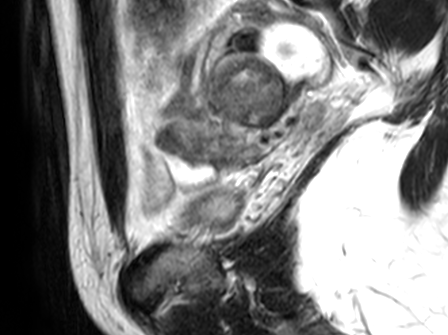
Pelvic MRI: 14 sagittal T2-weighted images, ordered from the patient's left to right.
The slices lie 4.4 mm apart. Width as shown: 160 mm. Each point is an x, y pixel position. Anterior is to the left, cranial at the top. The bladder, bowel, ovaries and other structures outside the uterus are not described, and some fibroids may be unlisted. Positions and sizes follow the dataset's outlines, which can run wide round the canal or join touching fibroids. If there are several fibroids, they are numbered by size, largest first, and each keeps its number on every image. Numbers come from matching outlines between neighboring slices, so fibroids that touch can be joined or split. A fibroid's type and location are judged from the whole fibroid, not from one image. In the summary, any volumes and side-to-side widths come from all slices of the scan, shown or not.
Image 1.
Level: through the left lateral part of the uterus, away from the endometrium. Points: myometrium (205, 144).
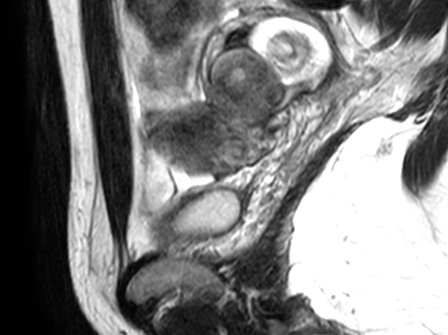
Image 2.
This image runs through the left lateral part of the uterus. Points: myometrium (199, 138).
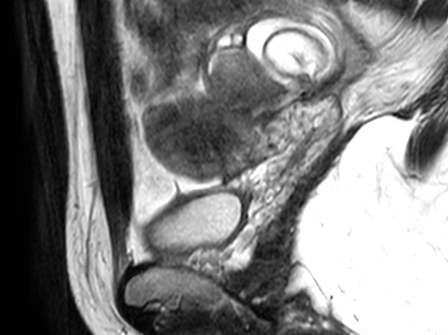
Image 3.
This image runs through the left lateral part of the uterus. Points: myometrium (191, 137).
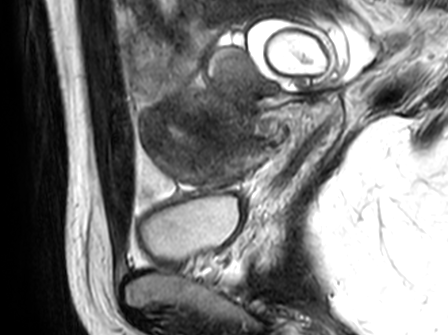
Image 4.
Level: through the edge of the endometrial canal. Points: myometrium (224, 140), endometrial canal (178, 134).
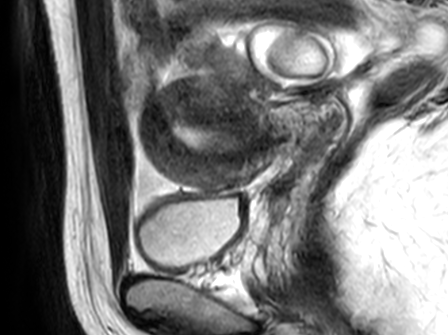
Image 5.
The plane lies through the body of the uterus and its endometrium. Points: myometrium (213, 103), endometrial canal (199, 140).
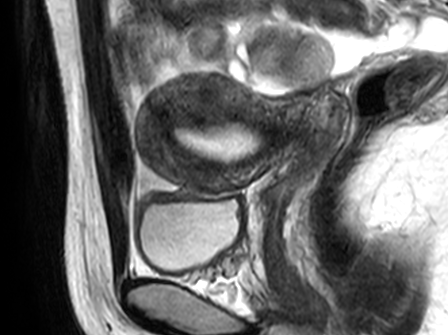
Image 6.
The slice passes through the body of the uterus and its endometrium. Points: cervical stroma (307, 126), endometrial canal (224, 142).
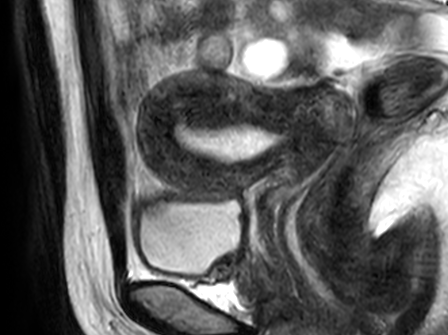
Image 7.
The slice passes through the endometrial canal. Points: cervical stroma (310, 119), endometrial canal (238, 142).
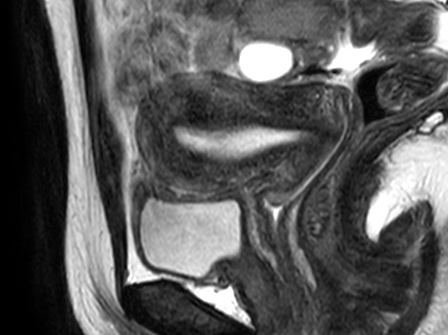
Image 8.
Level: through the body of the uterus and its endometrium. Points: myometrium (214, 102), endometrial canal (237, 142).
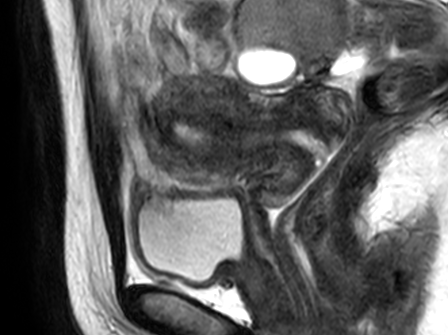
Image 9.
This image runs along the endocervical canal and up the endometrial canal. A 2 mm nabothian cyst is seen. Points: myometrium (228, 114), endocervical canal (317, 149), endometrial canal (186, 133), nabothian cyst (317, 163).
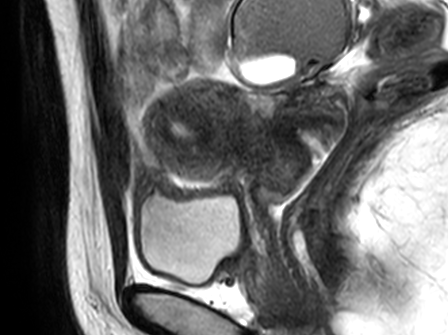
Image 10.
The slice passes through the endocervical canal and the edge of the endometrial canal. A 2 mm nabothian cyst is seen. Points: myometrium (234, 127), endocervical canal (320, 148), endometrial canal (178, 129), nabothian cyst (316, 161).
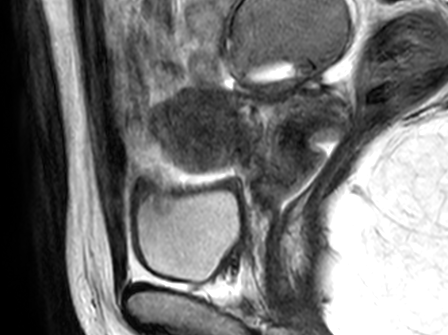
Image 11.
This image runs through the cervix and its canal but beside the endometrium. Points: myometrium (202, 130), endocervical canal (322, 141).
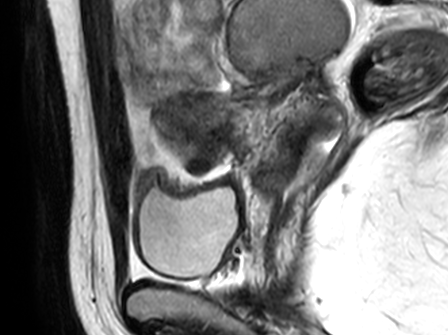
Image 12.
The slice passes through the right lateral part of the uterus, away from the endometrium. An 8 x 6 mm subserosal fibroid is seen off the anterior body. It is larger on neighboring slices. Points: myometrium (192, 126), fibroid (198, 168).
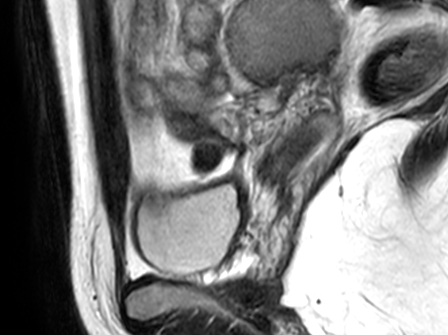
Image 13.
The plane lies through the right lateral part of the uterus. A subserosal fibroid off the anterior body measures 13 x 11 mm. On T2 it is hypointense relative to the myometrium. Points: cervical stroma (301, 144), fibroid (207, 155).
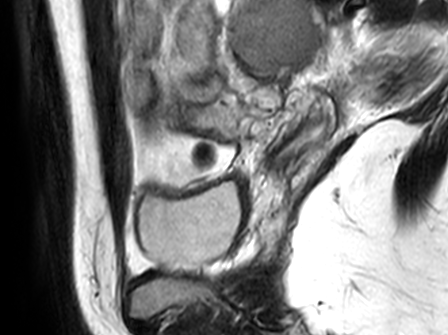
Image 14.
This image runs through a fibroid, away from the endometrium. A 10 x 8 mm subserosal fibroid is seen off the anterior body. Points: fibroid (202, 156).
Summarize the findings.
- The uterus lies anteverted.
- With any fibroids the uterus measures about 75 x 46 x 62 mm (two sagittal diameters x width) and 90 mL.
- A single fibroid is recorded.
- The fibroid (image 13): 13 x 11 mm, subserosal, off the anterior body, T2 hypointense to the myometrium.
- Nabothian cysts measure up to 2 mm.
- The diagnosis of leiomyoma was confirmed by pathology.